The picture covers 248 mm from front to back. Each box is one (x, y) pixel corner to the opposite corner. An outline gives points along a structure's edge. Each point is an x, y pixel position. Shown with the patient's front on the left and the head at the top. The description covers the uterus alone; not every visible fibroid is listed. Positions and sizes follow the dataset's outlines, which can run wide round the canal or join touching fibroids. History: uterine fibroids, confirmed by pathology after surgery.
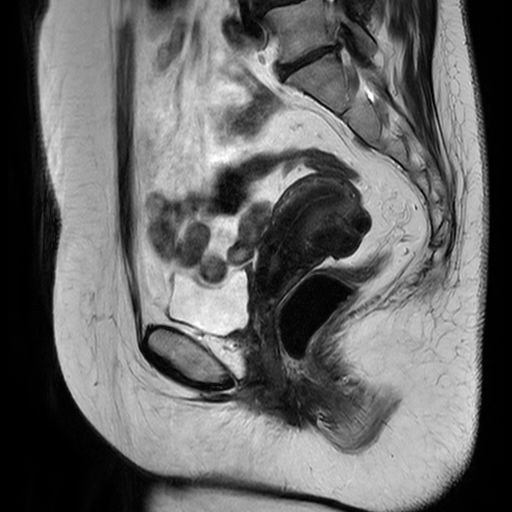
Pelvic MRI, T2-weighted sagittal image.
Level: through the body of the uterus and its endometrium. Two leiomyomas are recorded on this image. Leiomyoma 1: 23 x 14 mm, in the posterior body, T2 hypointense to the myometrium. Leiomyoma 2: 9 x 8 mm, intramural/subserosal, in the posterior fundus. This slice cuts leiomyoma 1 off-center.
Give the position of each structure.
The uterus with any fibroids occupies outline 312,172 346,178 371,226 357,250 347,257 326,257 297,275 270,302 257,290 256,248 271,225 277,199.
The endometrial and endocervical canal occupies box (267, 195) to (332, 284).
Leiomyoma 1: outline 331,226 343,227 357,236 356,244 351,250 338,253 324,249 310,240 316,231.
Leiomyoma 2 occupies box (351, 217) to (369, 233).